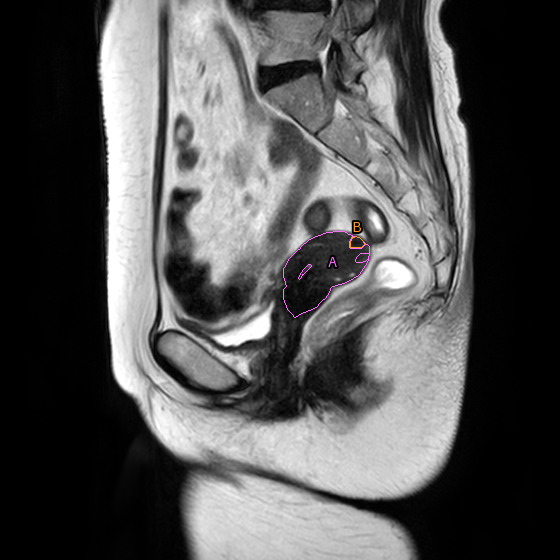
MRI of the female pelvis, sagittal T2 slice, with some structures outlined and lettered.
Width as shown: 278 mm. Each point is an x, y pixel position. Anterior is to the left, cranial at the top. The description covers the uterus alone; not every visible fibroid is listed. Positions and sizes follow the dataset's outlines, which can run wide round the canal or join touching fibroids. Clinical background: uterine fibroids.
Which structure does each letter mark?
A: myometrium
B: myoma 1
The slice passes through the canal at the isthmus. This slice shows at least two myomas. Myoma 1 at (356, 242): 8 x 6 mm, intramural/subserosal. Myoma 2 at (362, 257): 7 x 4 mm, intramural/subserosal. Myoma 1 bulges the serosal contour.